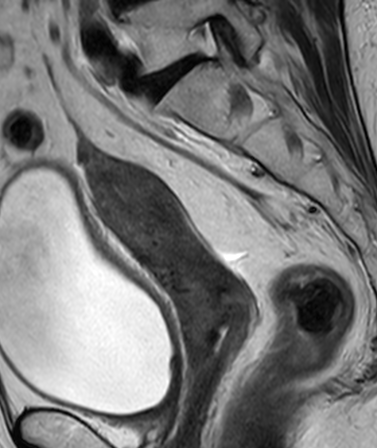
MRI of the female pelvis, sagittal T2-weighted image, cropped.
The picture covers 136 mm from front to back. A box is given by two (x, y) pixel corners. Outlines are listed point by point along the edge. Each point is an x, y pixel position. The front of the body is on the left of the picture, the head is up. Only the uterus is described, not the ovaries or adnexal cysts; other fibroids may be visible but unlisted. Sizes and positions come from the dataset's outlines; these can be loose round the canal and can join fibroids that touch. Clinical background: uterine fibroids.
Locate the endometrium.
Outline (112, 183) (116, 187) (116, 189) (121, 194) (121, 195) (124, 198) (125, 202) (123, 199) (123, 198) (117, 193) (115, 186).
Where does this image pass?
The plane lies through the edge of the endometrial canal.